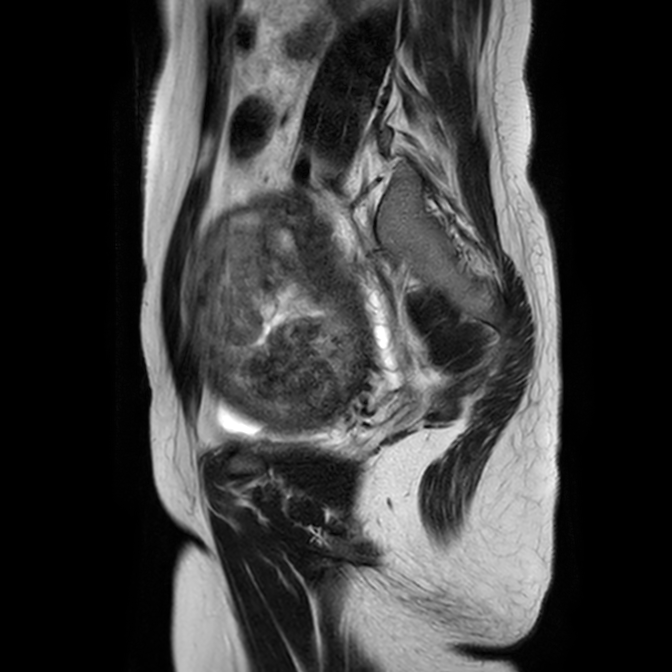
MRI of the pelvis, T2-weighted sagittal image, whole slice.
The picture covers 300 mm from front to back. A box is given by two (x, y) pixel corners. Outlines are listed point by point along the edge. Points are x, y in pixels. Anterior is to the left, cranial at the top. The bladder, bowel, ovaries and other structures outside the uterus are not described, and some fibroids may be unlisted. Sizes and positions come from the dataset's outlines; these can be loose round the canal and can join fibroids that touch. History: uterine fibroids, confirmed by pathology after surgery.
The slice passes through the lateral part of the uterus. A myoma measures 9.6 x 6.0 cm. It has heterogeneous T2 signal.
The uterus is seen at box (187, 190)-(371, 427).
The myoma occupies box (198, 213)-(356, 413).